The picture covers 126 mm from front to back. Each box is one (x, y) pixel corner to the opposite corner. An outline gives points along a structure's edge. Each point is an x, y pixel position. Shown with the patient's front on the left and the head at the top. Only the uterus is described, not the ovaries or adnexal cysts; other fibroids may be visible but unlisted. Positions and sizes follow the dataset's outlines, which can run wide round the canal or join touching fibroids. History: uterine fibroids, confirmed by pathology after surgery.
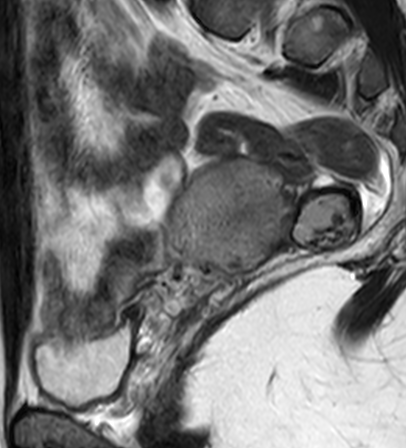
Pelvic MRI, sagittal T2 slice.
This image runs through the lateral part of the uterus.
The uterus lies at outline 234,162 260,162 281,175 292,212 282,235 257,259 190,268 176,256 170,232 178,200 206,172.